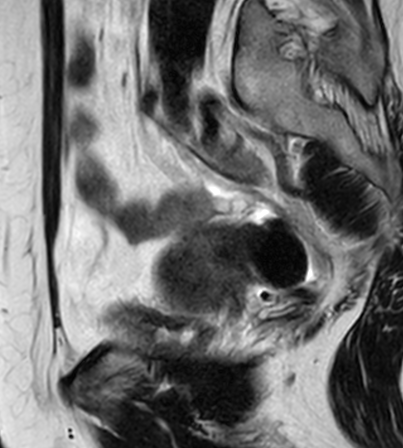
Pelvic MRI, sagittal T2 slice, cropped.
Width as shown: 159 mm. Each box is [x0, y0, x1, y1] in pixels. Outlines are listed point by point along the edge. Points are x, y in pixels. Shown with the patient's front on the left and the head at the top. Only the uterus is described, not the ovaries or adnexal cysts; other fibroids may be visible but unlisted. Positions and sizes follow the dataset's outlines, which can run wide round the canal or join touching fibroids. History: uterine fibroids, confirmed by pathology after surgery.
The plane lies through the lateral part of the uterus, away from the endometrium. A fibroid measures 2.7 x 2.4 cm. It is hypointense to the myometrium on T2.
On this image:
- Uterus with any fibroids: outline 221,222 251,222 257,231 283,223 302,244 305,278 289,286 252,284 235,304 211,313 169,305 157,285 158,257 187,232
- Fibroid: outline 274,222 286,226 304,250 307,274 298,284 271,286 252,271 247,244 259,230